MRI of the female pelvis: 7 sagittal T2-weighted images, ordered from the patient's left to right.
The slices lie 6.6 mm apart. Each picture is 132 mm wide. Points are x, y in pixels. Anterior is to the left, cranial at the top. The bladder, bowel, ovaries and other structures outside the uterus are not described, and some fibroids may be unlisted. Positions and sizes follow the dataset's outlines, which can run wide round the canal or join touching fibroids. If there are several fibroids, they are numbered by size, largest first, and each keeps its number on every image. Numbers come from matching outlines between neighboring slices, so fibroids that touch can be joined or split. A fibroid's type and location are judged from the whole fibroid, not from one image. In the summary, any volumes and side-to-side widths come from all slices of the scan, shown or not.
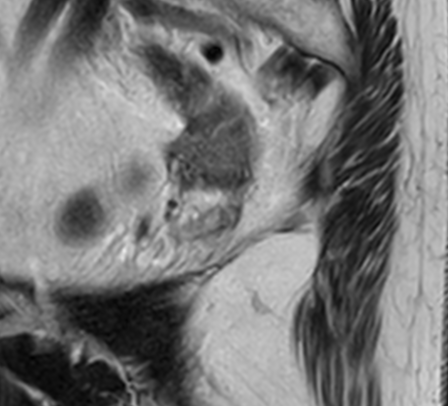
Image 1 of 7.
Level: through the left lateral part of the uterus.
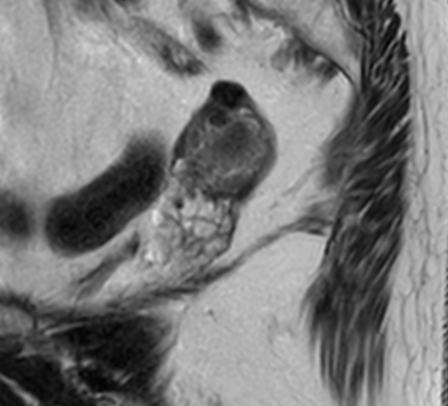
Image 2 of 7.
Level: through the left lateral part of the uterus. This slice shows at least two myomas. Myoma 1 at (229, 91): 1.1 x 0.7 cm, subserosal, off the anterior fundus, T2 hypointense to the myometrium. Myoma 3 at (220, 118): 6 x 4 mm, intramural, in the anterior fundus.
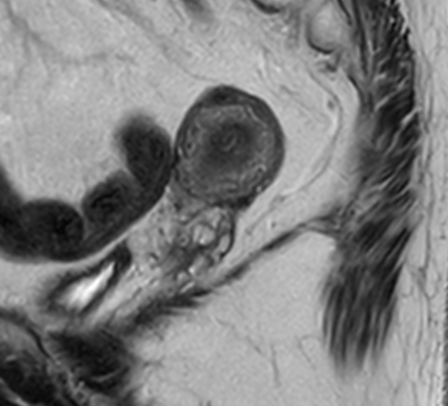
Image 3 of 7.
The plane lies through the myometrium, at the margin of the endometrial canal. At least one myoma is seen. Myoma 1 at (220, 94): 8 x 5 mm, subserosal, off the anterior fundus.
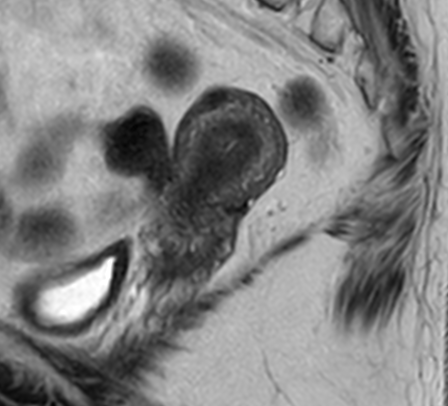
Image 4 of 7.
This image runs through the myometrium, at the margin of the endometrial canal. At least one myoma is seen. Myoma 1 at (217, 94): 8 x 5 mm, subserosal, off the anterior fundus.
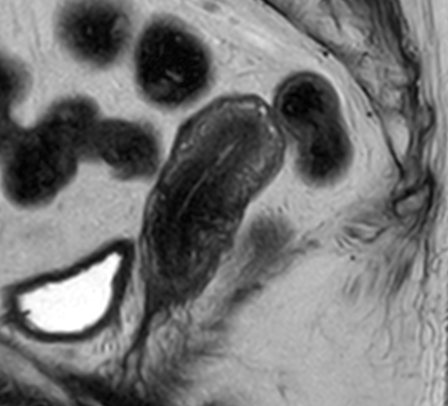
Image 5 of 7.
Level: through the edge of the endometrial canal. One myoma is recorded on this image. Myoma 2 at (187, 130): 8 x 6 mm, intramural/subserosal, in the anterior body.
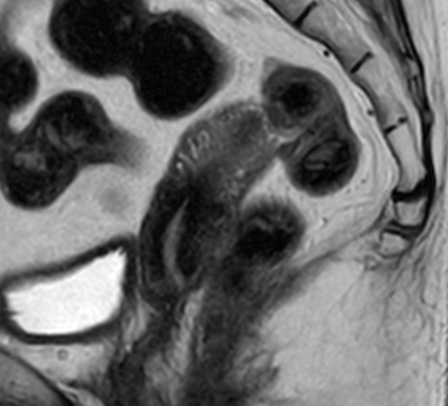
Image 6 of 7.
This image runs through the endocervical canal, with the endometrium out of plane.
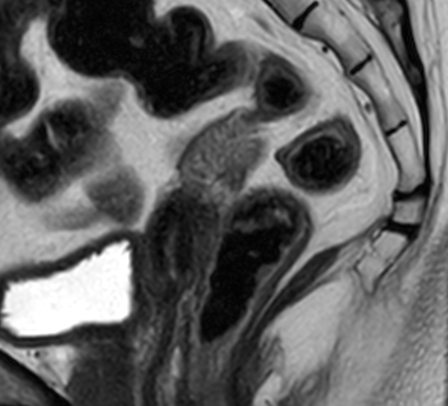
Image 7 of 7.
Level: through the cervix and its canal but beside the endometrium.
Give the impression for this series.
There are at least three myomas. Myoma 1, the largest (image 2): 1.1 x 0.7 cm, subserosal, off the anterior fundus, T2 hypointense to the myometrium. Myoma 2 (image 5): 8 x 6 mm, intramural/subserosal, in the anterior uterine body. Myoma 3 (image 2): 6 x 4 mm, intramural, in the anterior fundus.